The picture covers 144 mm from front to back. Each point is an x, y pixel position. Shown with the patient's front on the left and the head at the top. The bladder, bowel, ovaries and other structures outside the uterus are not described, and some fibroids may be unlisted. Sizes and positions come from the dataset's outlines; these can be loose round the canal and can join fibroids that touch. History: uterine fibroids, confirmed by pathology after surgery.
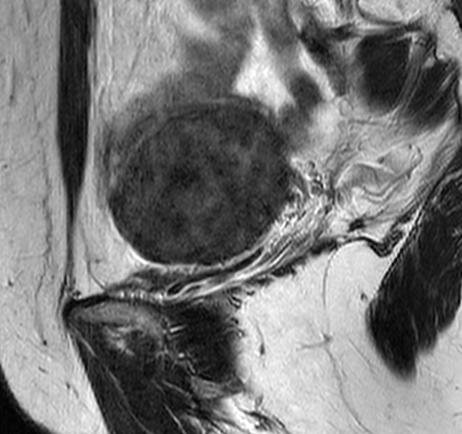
MRI of the uterus, sagittal T2-weighted image, cropped.
This image runs through fibroid tissue at the edge of the uterus. There is a 6.0 x 4.5 cm myoma.
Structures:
- Myoma: (206, 184)